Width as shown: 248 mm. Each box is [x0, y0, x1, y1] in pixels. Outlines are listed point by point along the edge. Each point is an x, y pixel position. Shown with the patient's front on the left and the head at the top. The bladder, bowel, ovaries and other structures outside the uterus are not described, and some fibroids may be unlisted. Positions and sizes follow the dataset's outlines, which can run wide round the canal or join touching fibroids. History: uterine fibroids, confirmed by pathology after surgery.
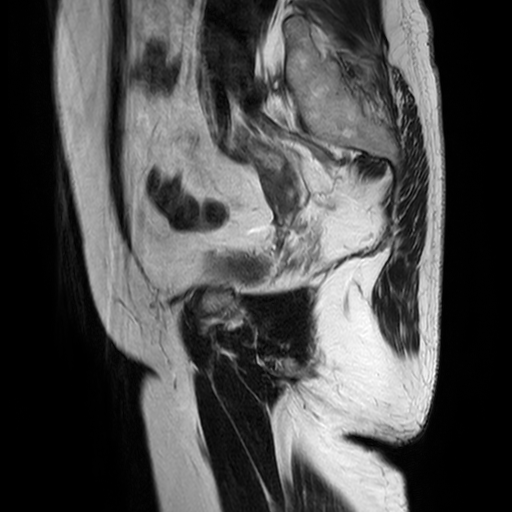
MRI of the pelvis, sagittal T2 slice.
The slice passes through the lateral part of the uterus, away from the endometrium. An intramural fibroid measures 6 x 4 mm.
The whole uterus occupies box [271, 175, 296, 222].
Fibroid: box [287, 186, 293, 198].